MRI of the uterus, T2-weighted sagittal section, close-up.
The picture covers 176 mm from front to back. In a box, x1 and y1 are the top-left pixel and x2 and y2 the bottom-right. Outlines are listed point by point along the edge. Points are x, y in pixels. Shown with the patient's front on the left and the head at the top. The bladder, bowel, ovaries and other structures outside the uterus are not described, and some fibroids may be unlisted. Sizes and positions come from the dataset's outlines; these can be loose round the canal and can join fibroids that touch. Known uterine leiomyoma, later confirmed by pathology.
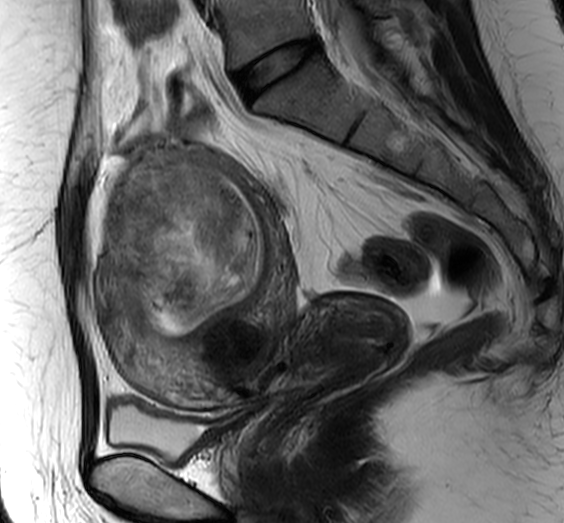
The plane lies along the endocervical canal and up the endometrial canal. Size of the uterus in this plane: 105 x 78 mm, leiomyomas included. Two leiomyomas are recorded on this image. Leiomyoma 1: 51 x 46 mm, transmural (submucosal/subserosal). Leiomyoma 2: 19 x 17 mm, T2 hypointense to the myometrium.
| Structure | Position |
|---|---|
| uterus with any fibroids | outline 188,139 241,160 275,199 298,277 299,313 343,290 376,293 399,307 405,331 385,364 203,409 171,405 123,377 106,343 97,296 110,186 137,149 |
| endometrial canal | outline 224,177 235,183 259,224 263,253 263,266 259,283 254,291 215,311 190,330 169,337 157,328 145,302 149,306 163,312 173,323 187,325 218,304 248,290 254,280 257,263 254,225 244,204 |
| endocervical canal | box x1=349 y1=338 x2=382 y2=344 |
| leiomyoma 1 | outline 180,167 225,179 249,214 256,251 249,288 187,324 145,301 121,257 128,180 |
| leiomyoma 2 | outline 230,318 251,322 259,330 260,348 242,369 235,373 223,373 207,362 204,346 209,327 |